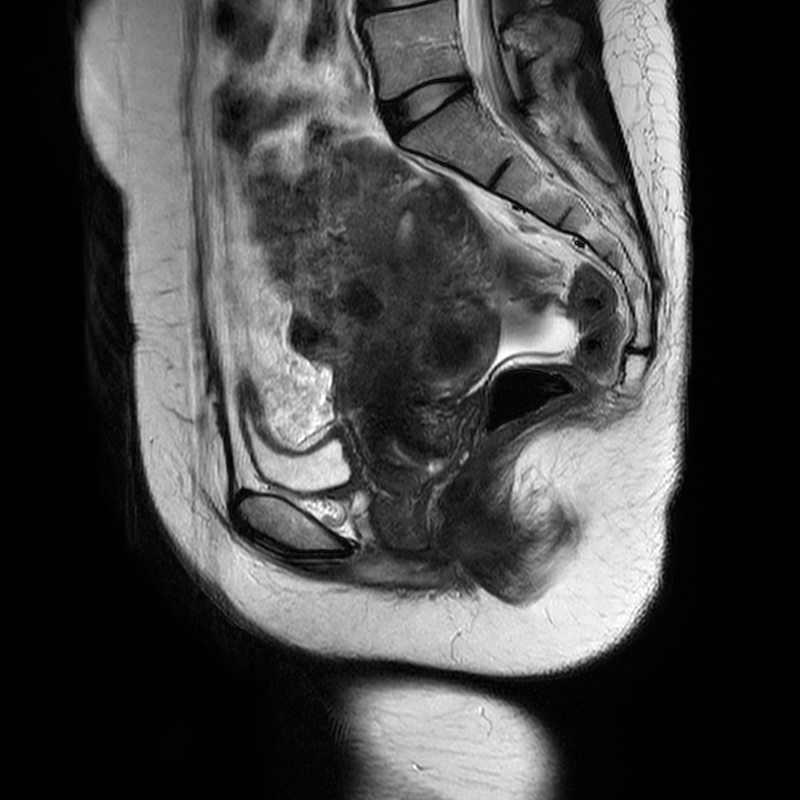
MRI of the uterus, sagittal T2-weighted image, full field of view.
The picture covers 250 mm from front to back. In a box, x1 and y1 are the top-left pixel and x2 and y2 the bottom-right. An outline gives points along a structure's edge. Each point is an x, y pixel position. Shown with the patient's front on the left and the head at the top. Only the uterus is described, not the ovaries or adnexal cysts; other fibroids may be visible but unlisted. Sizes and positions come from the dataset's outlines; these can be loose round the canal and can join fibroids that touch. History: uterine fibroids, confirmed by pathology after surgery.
The plane lies through the endocervical canal and the edge of the endometrial canal. At least three myomas are seen. Myoma 1: 18 x 14 mm, in the posterior uterine body. Myoma 2: 15 x 11 mm, intramural, in the anterior uterine body. Myoma 3: 14 x 9 mm, intramural/subserosal, in the anterior body just above the isthmus. All are hypointense to the myometrium on T2. This slice cuts myoma 1 off-center.
Positions:
- Whole uterus: outline 347,139 374,142 456,181 483,230 500,310 491,358 476,383 448,399 409,400 428,423 450,431 452,447 421,491 401,495 373,483 353,433 336,414 335,369 306,358 286,333 295,266 290,190 304,164
- Endocervical canal: outline 394,443 396,450 408,458 420,460 423,463 432,463 436,460 447,460 446,465 434,470 432,475 430,475 427,470 417,464 403,462 396,457 392,449 392,445
- Endometrial canal: box x1=399 y1=213 x2=414 y2=242
- Myoma 1: outline 441,327 457,327 470,339 478,348 474,363 462,370 451,370 432,362 426,335
- Myoma 2: outline 357,279 365,281 384,304 379,316 367,323 355,322 338,298 345,282
- Myoma 3: outline 292,316 305,316 316,329 319,344 314,350 315,353 303,352 292,343 290,339